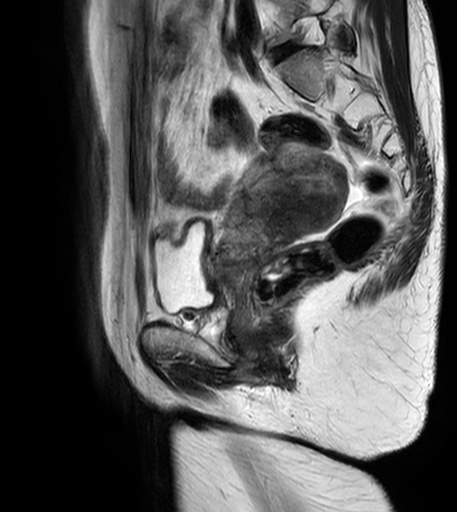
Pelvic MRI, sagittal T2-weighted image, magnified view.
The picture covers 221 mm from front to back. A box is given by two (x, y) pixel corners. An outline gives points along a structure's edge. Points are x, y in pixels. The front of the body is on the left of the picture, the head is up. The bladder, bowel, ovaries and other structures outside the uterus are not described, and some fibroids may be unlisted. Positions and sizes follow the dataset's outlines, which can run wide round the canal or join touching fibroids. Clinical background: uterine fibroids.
The plane lies through the lateral part of the uterus, away from the endometrium. There is an 18 x 17 mm intramural fibroid. It lies within the myometrium and reaches the serosal surface. It is hypointense to the myometrium on T2.
The uterus with any fibroids occupies outline (290, 141) (322, 152) (345, 168) (347, 194) (338, 218) (253, 263) (220, 266) (213, 253) (236, 184) (260, 152).
Fibroid: outline (277, 210) (280, 210) (293, 222) (298, 230) (298, 237) (284, 244) (270, 245) (270, 240) (264, 229) (273, 213).